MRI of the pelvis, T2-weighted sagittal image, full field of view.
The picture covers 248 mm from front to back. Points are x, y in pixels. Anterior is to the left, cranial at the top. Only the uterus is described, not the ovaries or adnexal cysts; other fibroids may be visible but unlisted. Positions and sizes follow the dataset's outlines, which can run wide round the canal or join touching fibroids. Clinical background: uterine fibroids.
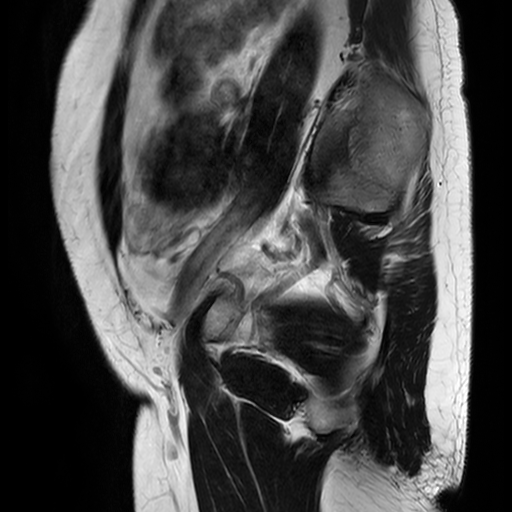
The plane lies through a fibroid, away from the endometrium. There is a 52 x 41 mm myoma. This slice cuts it off-center. It is T2 hypointense to the myometrium.
The myoma lies at (189, 165).